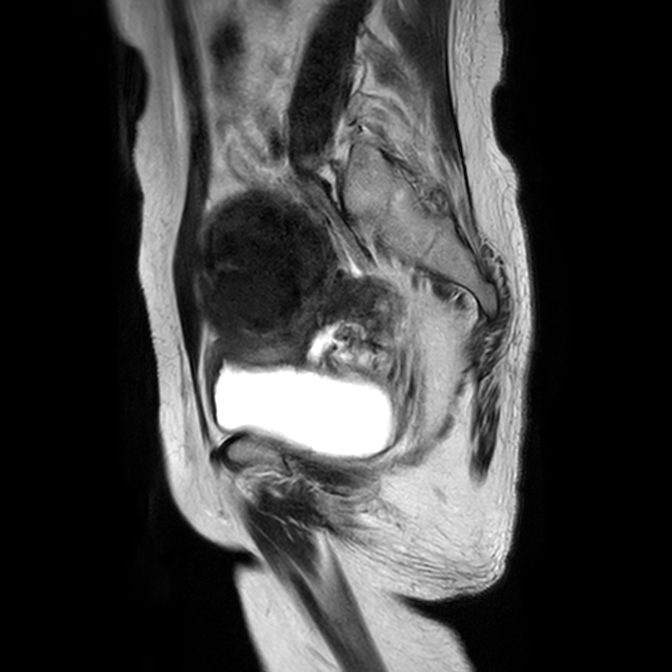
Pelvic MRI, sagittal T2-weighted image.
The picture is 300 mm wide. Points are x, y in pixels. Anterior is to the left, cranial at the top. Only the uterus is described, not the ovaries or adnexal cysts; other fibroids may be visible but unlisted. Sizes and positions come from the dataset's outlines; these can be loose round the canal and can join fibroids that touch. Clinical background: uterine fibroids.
The slice passes through the lateral part of the uterus. There is a 6.4 x 5.9 cm intramural/subserosal myoma. It is hypointense to the myometrium on T2.